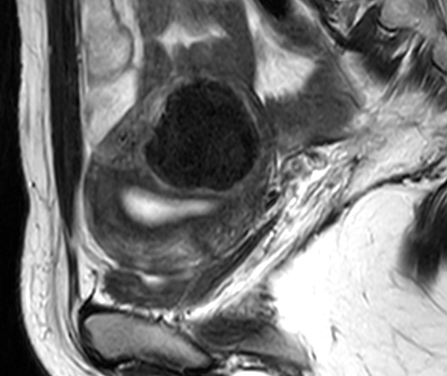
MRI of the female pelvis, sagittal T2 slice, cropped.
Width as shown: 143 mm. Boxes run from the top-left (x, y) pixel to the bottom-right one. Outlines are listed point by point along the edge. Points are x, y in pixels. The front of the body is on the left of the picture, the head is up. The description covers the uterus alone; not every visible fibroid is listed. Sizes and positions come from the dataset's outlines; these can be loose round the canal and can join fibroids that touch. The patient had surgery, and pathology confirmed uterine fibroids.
Level: through the endometrial canal. There is a 37 x 36 mm fibroid in the posterior body just above the isthmus. It is T2 hypointense to the myometrium.
The whole uterus lies at outline 201,75 240,84 273,128 272,194 257,225 214,258 178,270 125,269 88,223 91,157 134,103 169,82.
Endometrium: outline 129,187 143,188 167,197 214,201 219,202 219,205 210,214 191,214 179,222 166,222 150,226 135,219 123,208 120,202 120,191.
The fibroid lies at outline 196,82 219,82 232,91 257,135 258,153 251,169 229,188 172,187 146,164 143,144 169,97.